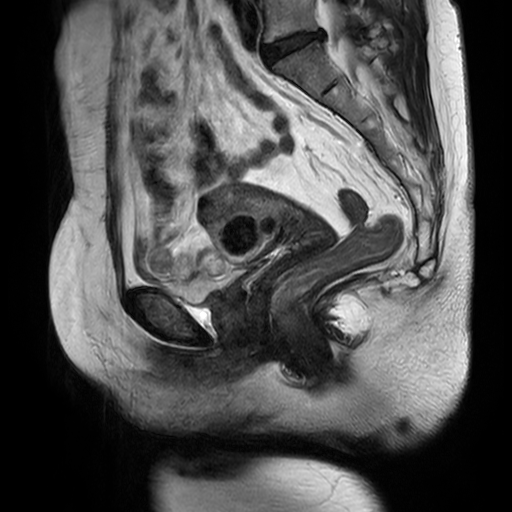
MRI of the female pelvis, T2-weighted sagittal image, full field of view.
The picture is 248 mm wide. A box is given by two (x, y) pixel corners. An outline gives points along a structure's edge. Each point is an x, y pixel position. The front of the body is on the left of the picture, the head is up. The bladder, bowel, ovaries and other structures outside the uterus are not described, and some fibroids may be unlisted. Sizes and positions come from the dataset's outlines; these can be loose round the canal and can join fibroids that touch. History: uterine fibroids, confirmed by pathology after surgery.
The slice passes through the myometrium beside the endometrial canal. Three leiomyomas are recorded on this image. Leiomyoma 1: 21 x 18 mm, T2 hypointense to the myometrium. Leiomyoma 2: 8 x 7 mm, intramural. Leiomyoma 3: 7 x 6 mm, subserosal.
The whole uterus occupies outline (228, 184) (258, 185) (283, 194) (326, 221) (336, 239) (298, 251) (280, 244) (269, 254) (241, 264) (225, 259) (198, 219) (196, 202).
Leiomyoma 1 occupies outline (235, 216) (251, 217) (257, 233) (257, 242) (243, 254) (230, 254) (222, 242) (223, 228).
Leiomyoma 2 lies at box (261, 217)-(274, 233).
Leiomyoma 3 occupies box (196, 196)-(207, 209).